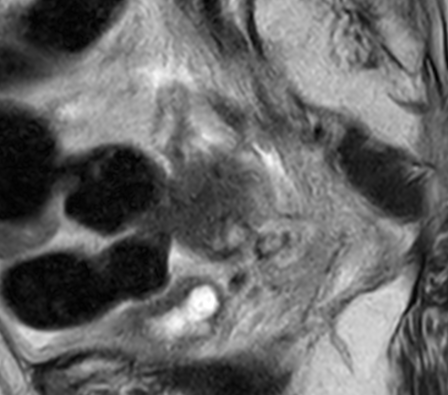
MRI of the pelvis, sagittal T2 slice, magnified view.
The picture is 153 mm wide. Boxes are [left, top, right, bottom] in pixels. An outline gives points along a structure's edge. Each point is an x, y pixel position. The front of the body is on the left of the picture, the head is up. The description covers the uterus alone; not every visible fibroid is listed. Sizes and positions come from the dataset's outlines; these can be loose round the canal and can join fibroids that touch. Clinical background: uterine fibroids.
This image runs through the lateral part of the uterus.
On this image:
- Whole uterus: outline 209,157 245,160 271,186 274,197 275,213 242,242 222,253 203,253 186,245 163,206 176,176